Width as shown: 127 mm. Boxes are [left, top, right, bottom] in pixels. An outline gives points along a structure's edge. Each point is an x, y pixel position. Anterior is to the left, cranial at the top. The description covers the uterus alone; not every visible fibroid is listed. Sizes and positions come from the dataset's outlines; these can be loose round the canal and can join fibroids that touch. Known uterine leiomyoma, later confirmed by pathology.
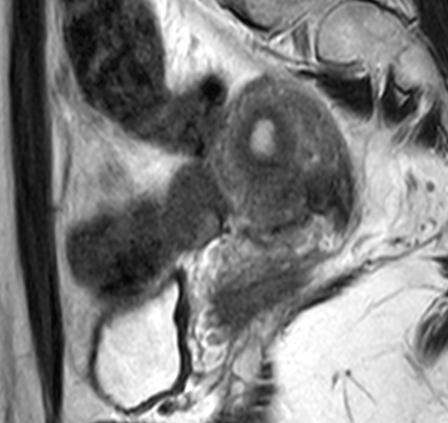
Pelvic MRI, sagittal T2 slice.
The plane lies through the body of the uterus and its endometrium. An intramural fibroid in the posterior body just above the isthmus at (320, 190) measures 1.2 x 1.1 cm. It is hypointense to the myometrium on T2.